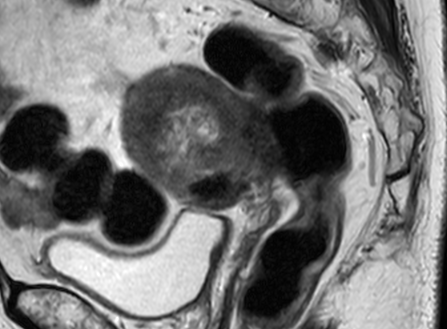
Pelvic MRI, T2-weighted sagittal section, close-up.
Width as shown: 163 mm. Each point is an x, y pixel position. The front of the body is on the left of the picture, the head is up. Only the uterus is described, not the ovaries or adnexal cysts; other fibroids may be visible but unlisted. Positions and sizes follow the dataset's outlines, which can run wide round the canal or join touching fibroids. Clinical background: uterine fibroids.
The plane lies through the lateral part of the uterus, away from the endometrium. This slice shows at least three leiomyomas. Leiomyoma 1: 34 x 30 mm, heterogeneous T2 signal. Leiomyoma 2: 15 x 9 mm, intramural, T2 hypointense to the myometrium. Leiomyoma 3: 6 x 5 mm, intramural.
The myometrium is seen at (253, 165).
Leiomyoma 1 lies at (185, 128).
Leiomyoma 2 is seen at (212, 186).
Leiomyoma 3: (248, 131).